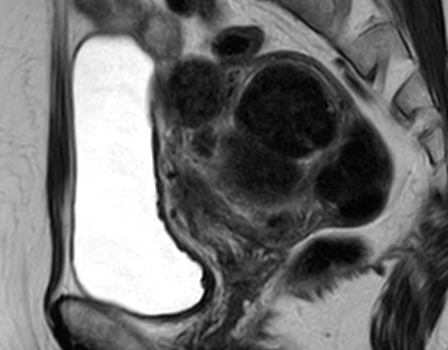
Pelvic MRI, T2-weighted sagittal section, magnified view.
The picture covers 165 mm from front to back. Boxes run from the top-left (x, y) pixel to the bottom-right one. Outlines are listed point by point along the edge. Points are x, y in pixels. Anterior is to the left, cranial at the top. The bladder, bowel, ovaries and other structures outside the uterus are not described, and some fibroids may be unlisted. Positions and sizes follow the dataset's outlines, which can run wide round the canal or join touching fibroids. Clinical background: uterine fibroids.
Findings: The slice passes through the lateral part of the uterus. At least six leiomyomas are seen. Leiomyoma 1 at (286, 109): 3.9 x 3.2 cm, intramural. Leiomyoma 2 at (355, 187): 4.0 x 2.8 cm. Leiomyoma 3 at (250, 171): 3.5 x 2.5 cm. Leiomyoma 4 at (192, 93): 2.6 x 2.2 cm. Leiomyoma 5 at (203, 145): 1.3 x 1.0 cm, intramural. Leiomyoma 6 at (278, 224): 1.0 x 0.8 cm, intramural. All are T2 hypointense to the myometrium.
Impression: Uterine leiomyomas; the largest on this image measures 3.9 x 3.2 cm.